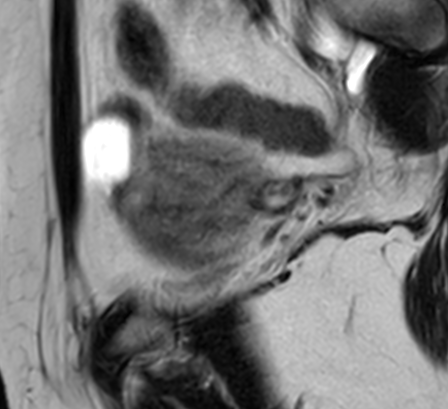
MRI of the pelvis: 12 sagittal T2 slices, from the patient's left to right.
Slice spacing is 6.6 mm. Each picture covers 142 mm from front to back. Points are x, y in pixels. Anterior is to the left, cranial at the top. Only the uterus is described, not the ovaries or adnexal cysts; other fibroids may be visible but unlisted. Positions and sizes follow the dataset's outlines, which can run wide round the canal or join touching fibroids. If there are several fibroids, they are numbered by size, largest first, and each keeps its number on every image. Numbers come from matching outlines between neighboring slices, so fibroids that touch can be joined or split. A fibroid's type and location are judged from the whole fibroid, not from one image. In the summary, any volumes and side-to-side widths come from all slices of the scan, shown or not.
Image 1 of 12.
The plane lies through the left lateral part of the uterus, away from the endometrium.
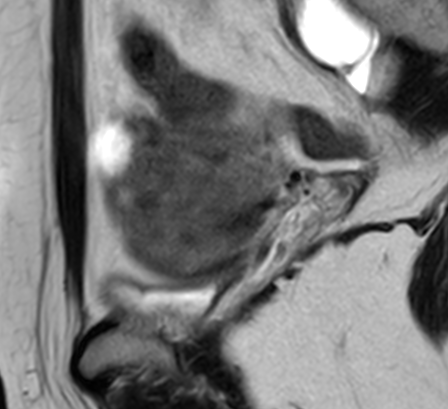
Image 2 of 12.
The plane lies through the left lateral part of the uterus. This slice shows at least two leiomyomas. Leiomyoma 1 at (148, 200): 7 x 5 mm, in the left lateral uterine body. Leiomyoma 6 at (186, 237): 6 x 4 mm, intramural, in the left lateral body.
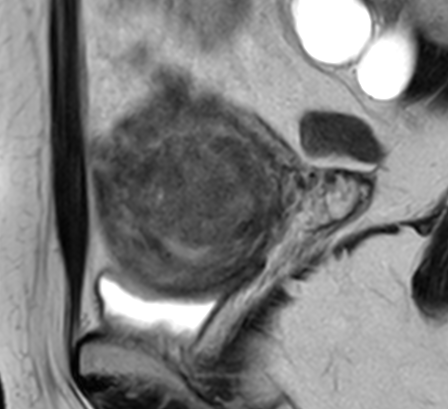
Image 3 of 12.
The plane lies through the left lateral part of the uterus. At least one leiomyoma is seen. Leiomyoma 1 at (193, 189): 46 x 38 mm, in the left lateral uterine body.
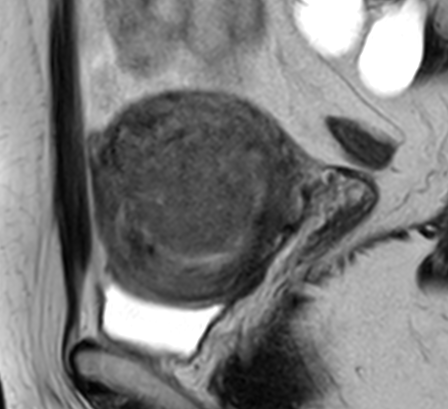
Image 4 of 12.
This image runs through the left lateral part of the uterus, away from the endometrium. One leiomyoma is recorded on this image. Leiomyoma 1 at (197, 184): 47 x 46 mm, in the left lateral uterine body.
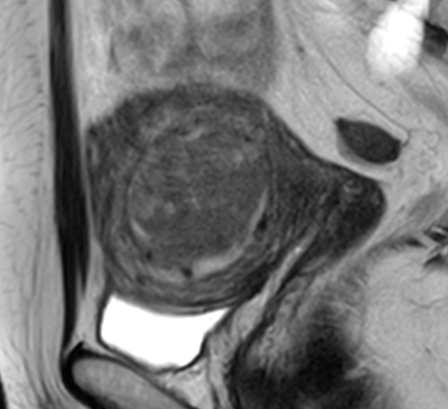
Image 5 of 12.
The plane lies through the left lateral part of the uterus, away from the endometrium. One leiomyoma is recorded on this image. Leiomyoma 1 at (193, 201): 56 x 44 mm, in the left lateral uterine body.
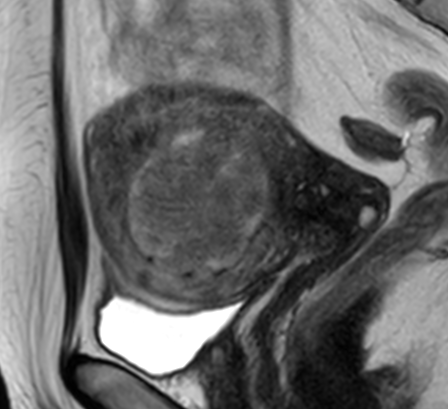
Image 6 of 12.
The slice passes through the left lateral part of the uterus. Four leiomyomas are recorded on this image. Leiomyoma 1 at (198, 200): 49 x 42 mm, in the left lateral uterine body. Leiomyoma 3 at (143, 134): 13 x 10 mm, intramural, at the posterior fundus. Leiomyoma 4 at (101, 132): 11 x 7 mm, intramural, in the fundus, T2 isointense to the myometrium. Leiomyoma 5 at (143, 277): 5 x 5 mm, intramural, in the anterior uterine body. An 8 mm nabothian cyst is seen.
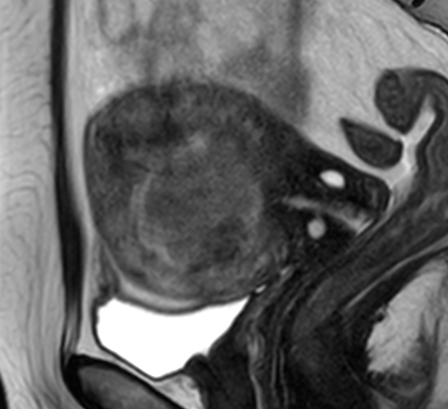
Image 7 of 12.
The slice passes through the endocervical canal, with the endometrium out of plane. One leiomyoma is recorded on this image. Leiomyoma 1 at (198, 204): 41 x 37 mm, in the left lateral uterine body. At least two nabothian cysts are seen, the largest 8 mm.
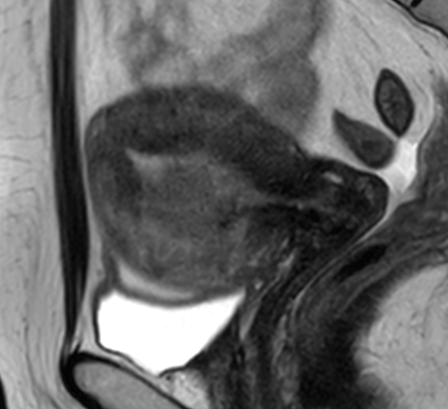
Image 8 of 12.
Level: through the endometrial canal. At least one leiomyoma is seen. Leiomyoma 1 at (197, 208): 36 x 27 mm, in the left lateral body.
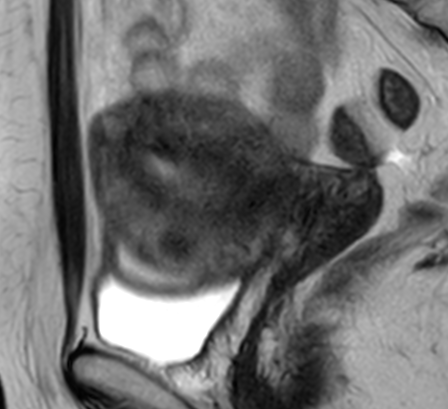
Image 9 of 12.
The slice passes through the endometrial canal. At least one leiomyoma is seen. Leiomyoma 2 at (178, 245): 18 x 12 mm, intramural, in the anterior uterine body, T2 isointense to the myometrium. Leiomyoma 2 lies 10 mm from the endometrium.
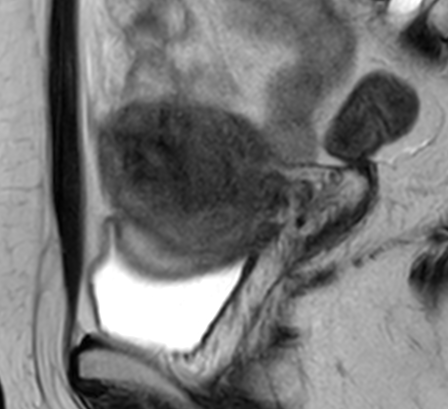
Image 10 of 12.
The plane lies through the myometrium, at the margin of the endometrial canal.
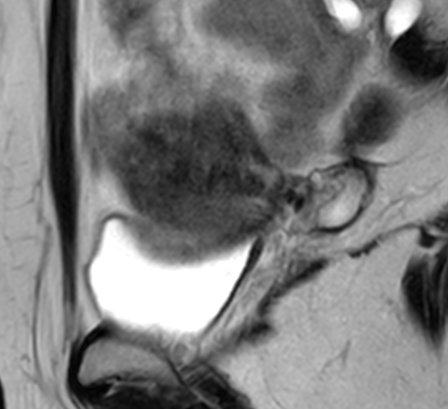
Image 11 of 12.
This image runs through the right lateral part of the uterus.
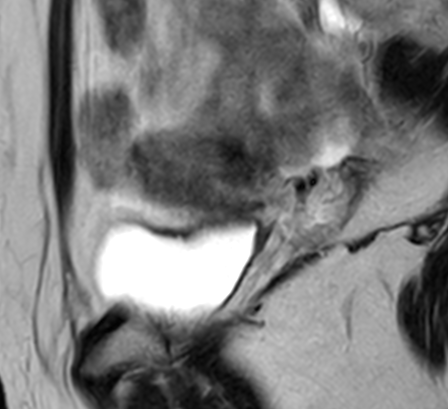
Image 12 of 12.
This image runs through the right lateral part of the uterus, away from the endometrium.
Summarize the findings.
The uterus lies anteverted. Six leiomyomas are numbered. Leiomyoma 1, the largest (image 5): 56 x 44 x 46 mm, in the left lateral body. Leiomyoma 2 (image 9): 18 x 12 mm, intramural, in the anterior uterine body, T2 isointense to the myometrium. Leiomyoma 3 (image 6): 13 x 10 mm, intramural, in the posterior fundus. Total leiomyoma volume is about 56 mL. Nabothian cysts measure up to 8 mm. The diagnosis of leiomyoma was confirmed by pathology.